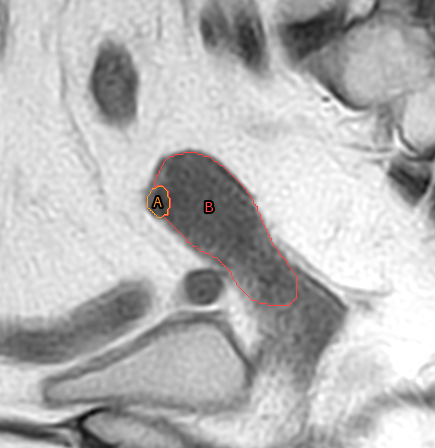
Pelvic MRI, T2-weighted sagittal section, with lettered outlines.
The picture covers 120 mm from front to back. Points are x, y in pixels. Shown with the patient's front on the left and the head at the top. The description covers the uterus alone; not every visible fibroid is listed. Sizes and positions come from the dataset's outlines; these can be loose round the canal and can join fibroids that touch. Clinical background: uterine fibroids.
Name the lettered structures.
A: fibroid
B: myometrium
This image runs through the myometrium beside the endometrial canal. A 9 x 7 mm fibroid is seen at (157, 200). This slice cuts it off-center.